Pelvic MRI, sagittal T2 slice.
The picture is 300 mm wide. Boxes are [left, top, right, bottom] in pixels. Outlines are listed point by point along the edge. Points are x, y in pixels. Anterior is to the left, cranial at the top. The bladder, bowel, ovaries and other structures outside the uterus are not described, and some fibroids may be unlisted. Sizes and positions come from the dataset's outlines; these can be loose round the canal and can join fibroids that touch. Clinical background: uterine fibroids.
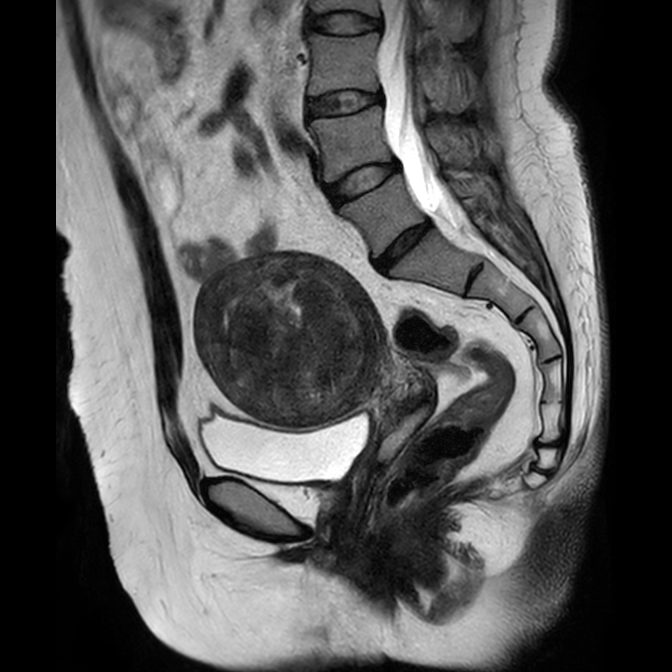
The slice passes through the edge of the endometrial canal. A fibroid measures 64 x 61 mm. It is heterogeneous on T2, with areas of lower and higher signal.
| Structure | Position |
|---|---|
| whole uterus | box [193, 252, 386, 426] |
| endometrium | outline 237,298 239,298 239,299 235,306 227,312 228,317 227,326 229,328 228,331 227,331 225,322 226,309 228,304 |
| fibroid | box [228, 276, 361, 412] |